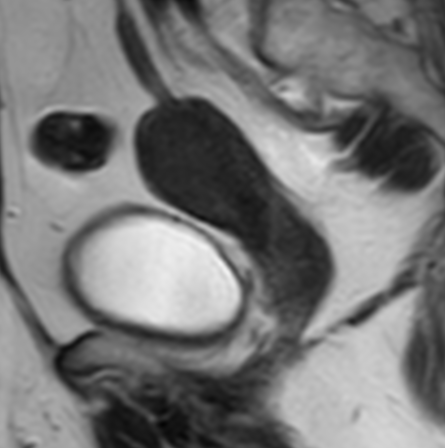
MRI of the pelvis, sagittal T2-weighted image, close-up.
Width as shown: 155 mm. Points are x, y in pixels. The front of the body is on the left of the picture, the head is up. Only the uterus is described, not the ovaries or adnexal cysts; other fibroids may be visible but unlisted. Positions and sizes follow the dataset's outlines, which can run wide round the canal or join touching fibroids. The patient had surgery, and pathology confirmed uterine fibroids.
Level: through the lateral part of the uterus.
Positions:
- Myometrium: (189, 154)